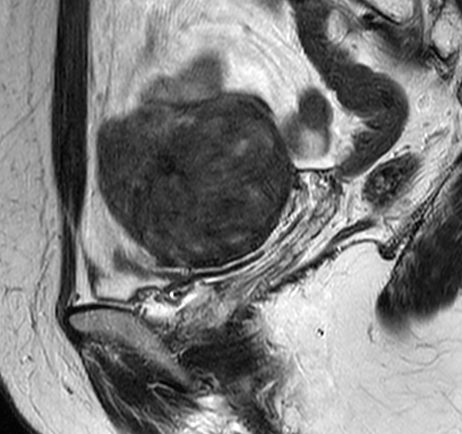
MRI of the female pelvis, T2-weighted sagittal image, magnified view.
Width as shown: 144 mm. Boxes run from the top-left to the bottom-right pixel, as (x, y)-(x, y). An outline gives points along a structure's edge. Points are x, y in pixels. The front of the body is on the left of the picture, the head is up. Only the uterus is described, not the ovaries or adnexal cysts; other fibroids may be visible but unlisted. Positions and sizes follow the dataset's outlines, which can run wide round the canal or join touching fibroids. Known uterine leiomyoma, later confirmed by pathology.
The plane lies through the lateral part of the uterus. A 5.8 x 4.1 cm fibroid is seen. It is T2 isointense to the myometrium.